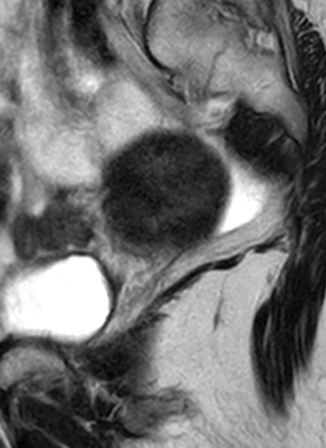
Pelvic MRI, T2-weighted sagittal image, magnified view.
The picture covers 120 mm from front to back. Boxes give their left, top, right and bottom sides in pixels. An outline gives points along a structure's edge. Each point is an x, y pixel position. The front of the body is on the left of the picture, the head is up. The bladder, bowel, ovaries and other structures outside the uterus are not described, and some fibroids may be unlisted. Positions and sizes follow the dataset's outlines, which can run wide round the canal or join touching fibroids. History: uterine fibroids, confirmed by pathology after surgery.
This image runs through a fibroid, away from the endometrium. There is a 48 x 47 mm fibroid.
Positions:
- Fibroid: outline (142, 131) (187, 131) (221, 157) (228, 198) (209, 238) (142, 245) (117, 232) (104, 164)